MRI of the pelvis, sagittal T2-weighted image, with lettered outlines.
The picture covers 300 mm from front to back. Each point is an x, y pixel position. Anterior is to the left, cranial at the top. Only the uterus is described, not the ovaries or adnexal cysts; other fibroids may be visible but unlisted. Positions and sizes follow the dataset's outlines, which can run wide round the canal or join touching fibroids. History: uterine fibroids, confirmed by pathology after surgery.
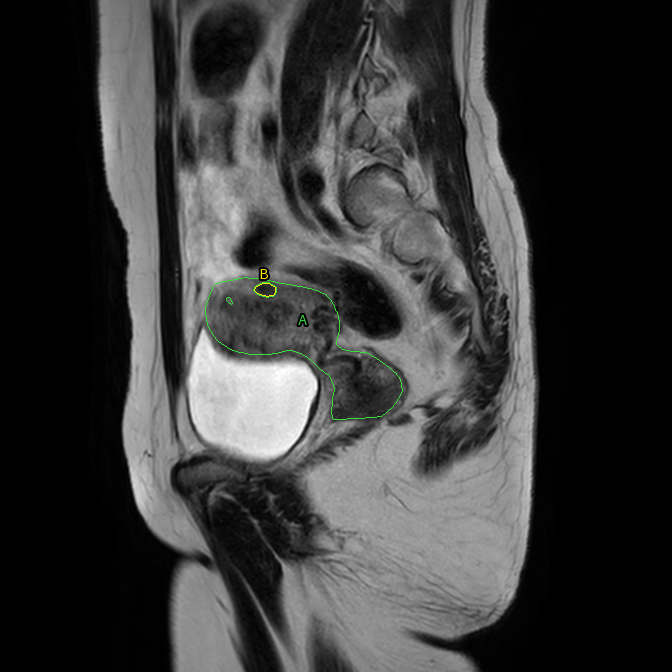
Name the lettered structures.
A: myometrium
B: fibroid
The plane lies through the edge of the endometrial canal. A 10 x 7 mm intramural fibroid is seen in the posterior body just below the fundus at (265, 289).